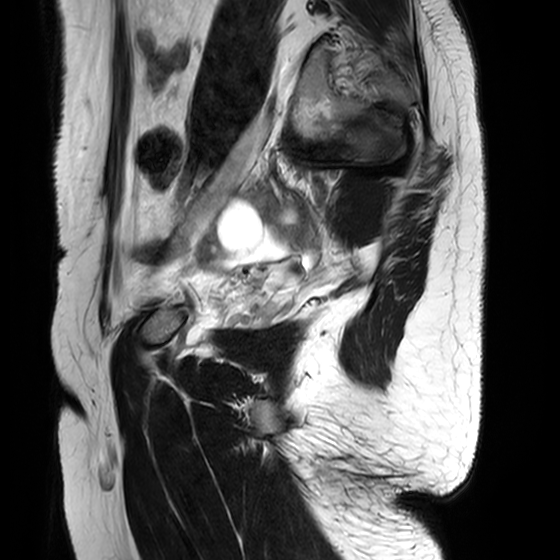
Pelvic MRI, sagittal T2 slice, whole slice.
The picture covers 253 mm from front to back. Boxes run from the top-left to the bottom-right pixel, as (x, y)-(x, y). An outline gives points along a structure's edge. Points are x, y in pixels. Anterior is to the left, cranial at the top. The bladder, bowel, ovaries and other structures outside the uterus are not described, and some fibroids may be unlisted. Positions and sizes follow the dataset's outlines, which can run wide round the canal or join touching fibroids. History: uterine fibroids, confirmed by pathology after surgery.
Level: through fibroid tissue at the edge of the uterus. A 2.8 x 2.1 cm myoma is seen. It is larger on neighboring slices. It is heterogeneous on T2, with areas of lower and higher signal.
The myoma occupies outline (284, 190) (297, 193) (308, 206) (309, 232) (303, 245) (296, 250) (281, 247) (273, 240) (267, 229) (265, 216) (268, 201) (276, 193).